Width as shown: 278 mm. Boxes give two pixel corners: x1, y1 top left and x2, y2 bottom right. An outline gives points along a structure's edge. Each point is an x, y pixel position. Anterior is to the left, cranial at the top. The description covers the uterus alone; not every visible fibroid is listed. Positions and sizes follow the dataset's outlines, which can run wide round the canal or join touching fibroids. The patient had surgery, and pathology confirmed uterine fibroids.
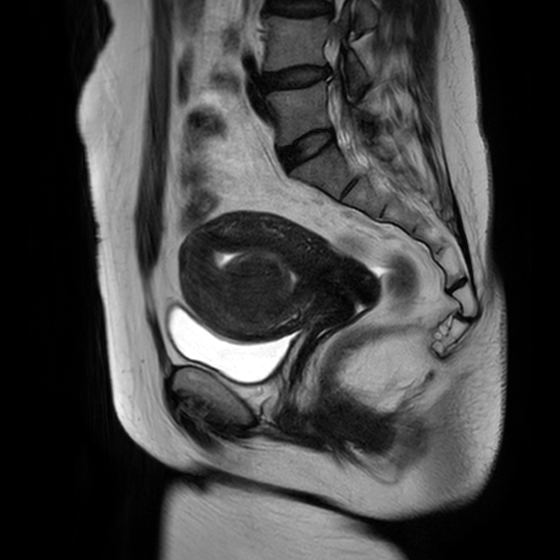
MRI of the female pelvis, T2-weighted sagittal section, full field of view.
Findings: The slice passes through the endometrial and endocervical canals. The uterus is anteverted. A submucosal leiomyoma measures 40 x 39 mm. It borders the endometrium but lies partly within the myometrium. It is T2 isointense to the myometrium.
Impression: Submucosal uterine leiomyoma, 40 x 39 mm in this plane.